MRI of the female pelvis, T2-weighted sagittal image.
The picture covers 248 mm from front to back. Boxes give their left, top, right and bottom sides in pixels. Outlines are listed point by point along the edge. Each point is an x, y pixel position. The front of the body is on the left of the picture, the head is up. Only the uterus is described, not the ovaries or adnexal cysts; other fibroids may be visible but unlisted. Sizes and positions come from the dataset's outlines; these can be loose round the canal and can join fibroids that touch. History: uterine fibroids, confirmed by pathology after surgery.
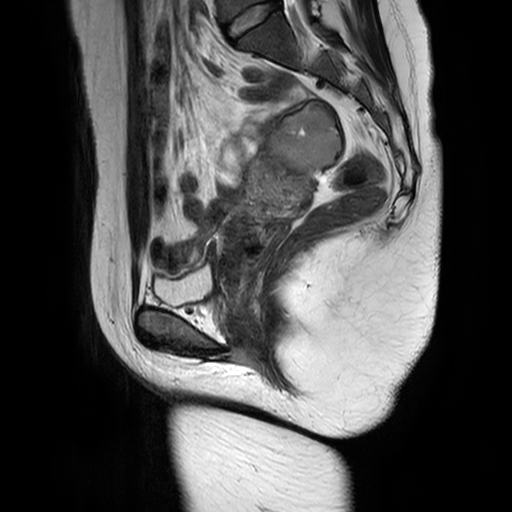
Findings: The slice passes through the lateral part of the uterus, away from the endometrium. A fibroid measures 3.8 x 3.4 cm. It is about isointense to the myometrium on T2.
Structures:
- Uterus with any fibroids: outline (317, 100) (330, 106) (338, 125) (341, 153) (337, 161) (309, 178) (313, 197) (303, 215) (284, 220) (253, 259) (230, 263) (221, 234) (244, 196) (253, 160) (269, 153) (268, 137) (276, 125)
- Fibroid: box left=268, top=100, right=341, bottom=175
Impression: Uterine fibroid, 3.8 x 3.4 cm in this plane.